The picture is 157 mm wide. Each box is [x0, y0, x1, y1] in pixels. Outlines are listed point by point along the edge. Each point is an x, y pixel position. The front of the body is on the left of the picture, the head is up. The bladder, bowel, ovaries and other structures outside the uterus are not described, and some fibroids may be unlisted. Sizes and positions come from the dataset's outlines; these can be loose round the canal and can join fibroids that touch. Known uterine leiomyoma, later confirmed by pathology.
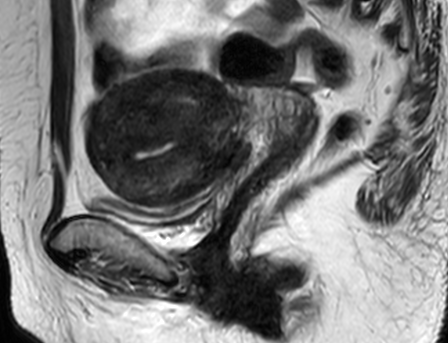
Pelvic MRI, sagittal T2-weighted image, cropped.
Level: through the uterine canal.
Uterus with any fibroids: outline 155,71 204,72 222,83 240,103 244,127 238,151 219,176 181,198 147,205 103,181 89,155 87,119 93,98.
The uterine canal occupies outline 169,143 173,143 175,144 173,145 166,148 162,152 155,152 154,154 150,154 148,155 144,155 140,158 137,158 136,157 134,157 134,154 136,152 151,152 152,151 155,151 157,150 158,150 161,147 162,147.